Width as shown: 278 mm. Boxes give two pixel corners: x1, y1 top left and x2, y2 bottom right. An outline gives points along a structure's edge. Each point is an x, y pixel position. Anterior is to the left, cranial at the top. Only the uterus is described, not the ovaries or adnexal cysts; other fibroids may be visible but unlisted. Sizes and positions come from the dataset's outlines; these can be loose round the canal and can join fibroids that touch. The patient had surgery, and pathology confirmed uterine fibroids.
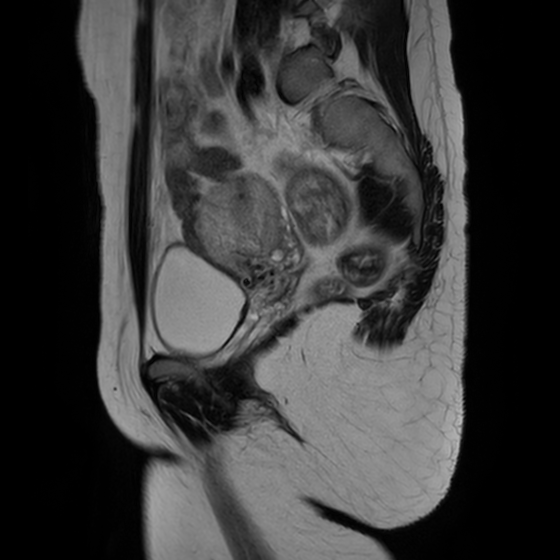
MRI of the female pelvis, T2-weighted sagittal section, whole slice.
Level: through the lateral part of the uterus, away from the endometrium.
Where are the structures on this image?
The uterus with any fibroids lies at outline 246,174 272,189 279,205 282,238 273,251 249,265 221,264 198,238 195,203 219,183.